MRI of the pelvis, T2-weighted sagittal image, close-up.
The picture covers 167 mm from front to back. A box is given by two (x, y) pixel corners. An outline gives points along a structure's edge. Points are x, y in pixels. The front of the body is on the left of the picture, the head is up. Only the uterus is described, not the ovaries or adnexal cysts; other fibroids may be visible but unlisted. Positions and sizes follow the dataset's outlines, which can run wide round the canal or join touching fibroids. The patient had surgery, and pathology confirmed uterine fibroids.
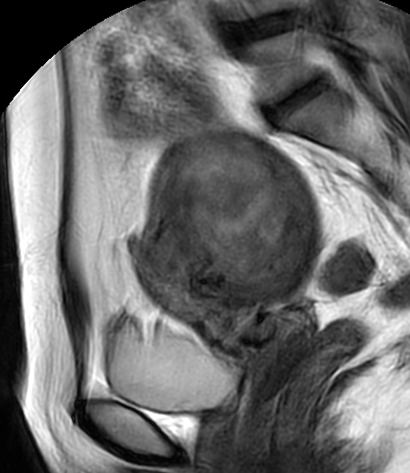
This image runs through the lateral part of the uterus. A 62 x 47 mm intramural myoma is seen.
Whole uterus: outline (217, 129) (253, 131) (287, 156) (307, 179) (321, 221) (317, 271) (299, 294) (270, 308) (269, 340) (241, 360) (211, 349) (190, 325) (152, 302) (129, 250) (131, 236) (145, 228) (149, 217) (149, 183) (159, 157) (181, 138).
The myoma lies at outline (216, 149) (253, 157) (300, 191) (308, 240) (288, 276) (259, 284) (231, 280) (184, 222) (173, 198) (174, 184) (187, 163).